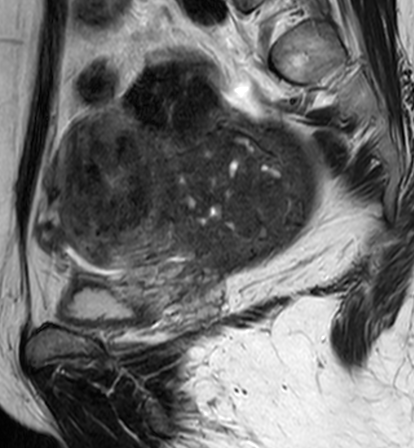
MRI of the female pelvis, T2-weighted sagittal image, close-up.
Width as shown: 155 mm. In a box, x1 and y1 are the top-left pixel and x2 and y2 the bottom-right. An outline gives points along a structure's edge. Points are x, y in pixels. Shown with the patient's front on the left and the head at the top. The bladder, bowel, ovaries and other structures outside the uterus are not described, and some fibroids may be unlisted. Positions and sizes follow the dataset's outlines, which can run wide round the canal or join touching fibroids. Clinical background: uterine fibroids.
The plane lies through the lateral part of the uterus. At least three myomas are seen. Myoma 1 at (247, 197): 64 x 51 mm, subserosal, T2 isointense to the myometrium. Myoma 2 at (110, 173): 44 x 35 mm, intramural, T2 hypointense to the myometrium. Myoma 3 at (172, 100): 36 x 28 mm, intramural/subserosal, T2 hypointense to the myometrium. More than half of myoma 1 projects beyond the myometrium.